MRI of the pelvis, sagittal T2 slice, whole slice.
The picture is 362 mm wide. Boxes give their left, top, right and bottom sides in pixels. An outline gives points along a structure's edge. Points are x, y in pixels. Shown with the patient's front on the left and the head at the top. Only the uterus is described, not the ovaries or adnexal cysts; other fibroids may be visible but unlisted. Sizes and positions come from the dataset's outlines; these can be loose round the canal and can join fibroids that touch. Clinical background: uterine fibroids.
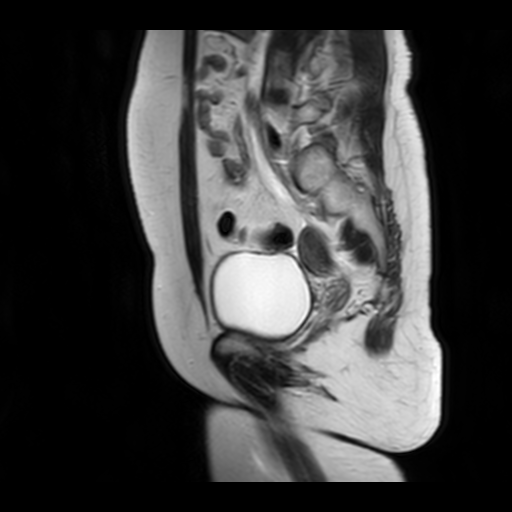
The slice passes through the lateral part of the uterus.
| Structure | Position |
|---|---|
| whole uterus | outline (304, 227) (313, 229) (322, 238) (329, 256) (337, 264) (334, 275) (318, 277) (303, 264) (298, 253) (298, 234) |